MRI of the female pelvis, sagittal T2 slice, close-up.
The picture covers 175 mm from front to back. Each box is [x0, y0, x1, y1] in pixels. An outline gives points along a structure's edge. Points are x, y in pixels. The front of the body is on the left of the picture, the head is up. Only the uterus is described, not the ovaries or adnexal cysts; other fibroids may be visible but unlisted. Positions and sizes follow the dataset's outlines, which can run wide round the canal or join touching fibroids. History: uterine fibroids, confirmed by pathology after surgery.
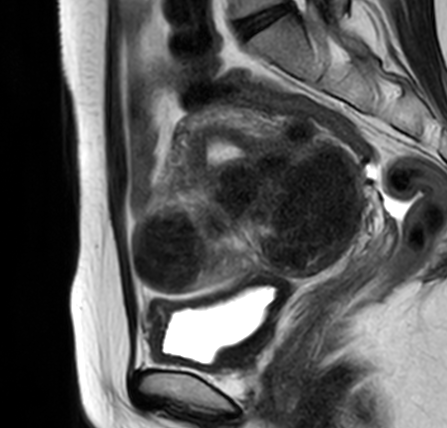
This image runs through the endometrial canal. Five fibroids are recorded on this image. Fibroid 1: 52 x 39 mm, intramural/subserosal. Fibroid 2: 35 x 32 mm, in the anterior fundus. Fibroid 3: 21 x 17 mm, in the anterior body. Fibroid 4: 15 x 10 mm, intramural, in the posterior uterine body. Fibroid 5: 13 x 11 mm, intramural/subserosal, in the posterior uterine body. All are T2 hypointense to the myometrium.
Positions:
- Uterus with any fibroids: box [133, 104, 367, 292]
- Endometrium: box [207, 141, 241, 164]
- Fibroid 1: box [251, 148, 359, 266]
- Fibroid 2: box [133, 208, 206, 292]
- Fibroid 3: box [214, 167, 260, 218]
- Fibroid 4: box [257, 150, 292, 175]
- Fibroid 5: box [285, 119, 316, 145]